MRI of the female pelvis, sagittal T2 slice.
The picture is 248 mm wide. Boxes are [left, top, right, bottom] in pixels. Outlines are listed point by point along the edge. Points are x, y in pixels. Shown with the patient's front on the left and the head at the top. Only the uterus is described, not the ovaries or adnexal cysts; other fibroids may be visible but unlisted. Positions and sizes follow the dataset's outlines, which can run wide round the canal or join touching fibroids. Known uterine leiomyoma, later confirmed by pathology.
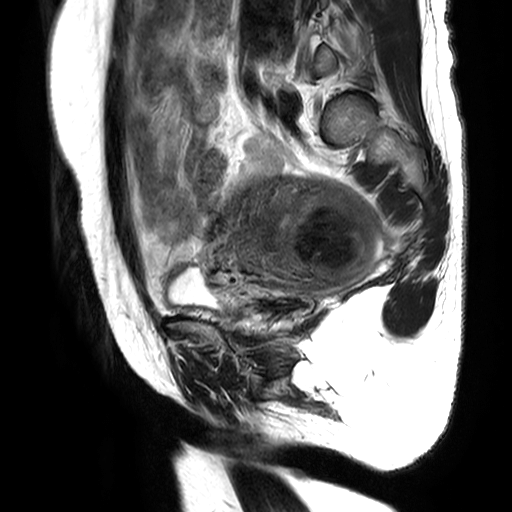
The plane lies through the lateral part of the uterus, away from the endometrium. An intramural fibroid measures 3.2 x 2.9 cm. It is larger on neighboring slices. On T2 it is hypointense relative to the myometrium.